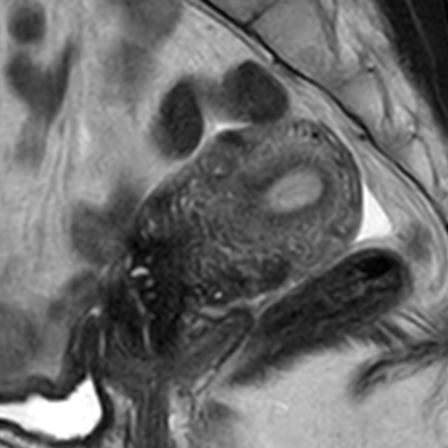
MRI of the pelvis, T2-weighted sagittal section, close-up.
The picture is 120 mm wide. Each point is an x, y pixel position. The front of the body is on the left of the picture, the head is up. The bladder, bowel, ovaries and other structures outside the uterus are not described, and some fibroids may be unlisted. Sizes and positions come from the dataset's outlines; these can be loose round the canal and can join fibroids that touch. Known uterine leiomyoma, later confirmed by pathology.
This image runs along the endocervical canal and up the endometrial canal. The uterus is retroverted. The uterus is 8.0 x 5.0 cm on this image, myomas included. A 1.3 x 1.1 cm intramural/subserosal myoma is seen in the anterior uterine body. It bulges the serosal contour. It is T2 isointense to the myometrium.
On this image:
- Myometrium: (202, 240)
- Endometrial canal: (304, 187)
- Endocervical canal: (147, 342)
- Myoma: (225, 152)